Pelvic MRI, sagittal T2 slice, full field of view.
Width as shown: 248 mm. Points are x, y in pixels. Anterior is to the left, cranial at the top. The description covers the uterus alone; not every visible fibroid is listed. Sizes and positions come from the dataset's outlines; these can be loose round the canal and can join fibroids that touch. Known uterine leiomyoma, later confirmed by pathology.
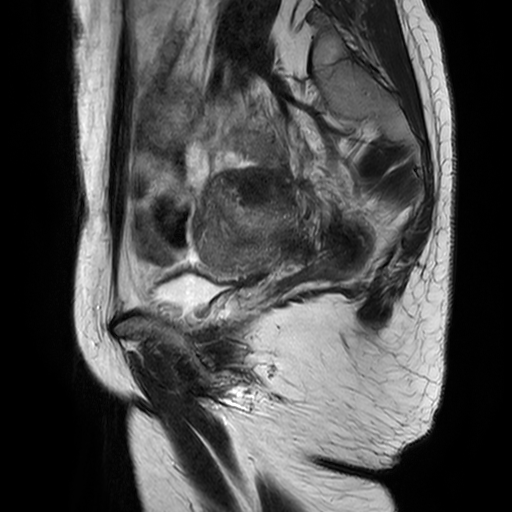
The plane lies through the edge of the endometrial canal. An intramural fibroid low in the posterior body, near the isthmus at (262, 192) measures 28 x 19 mm. It is hypointense to the myometrium on T2.